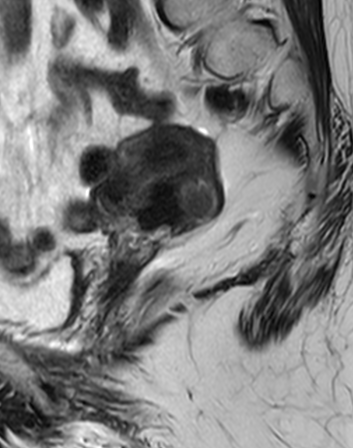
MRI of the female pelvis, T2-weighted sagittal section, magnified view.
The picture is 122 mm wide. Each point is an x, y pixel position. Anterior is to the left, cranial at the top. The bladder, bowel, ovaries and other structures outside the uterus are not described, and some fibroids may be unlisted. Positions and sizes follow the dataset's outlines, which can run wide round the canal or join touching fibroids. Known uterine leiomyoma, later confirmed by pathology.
The slice passes through the edge of the endometrial canal. At least three fibroids are seen. Fibroid 1: 1.8 x 1.6 cm, low in the posterior body, near the isthmus, T2 hypointense to the myometrium. Fibroid 2: 1.3 x 1.1 cm, intramural, high in the posterior body, near the fundus, T2 isointense to the myometrium. Fibroid 3: 1.3 x 1.1 cm, intramural/subserosal, T2 hypointense to the myometrium. This slice cuts fibroid 1 off-center.
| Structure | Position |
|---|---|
| myometrium | (195, 155) |
| endometrial canal | (169, 151) |
| fibroid 1 | (162, 210) |
| fibroid 2 | (197, 196) |
| fibroid 3 | (116, 189) |